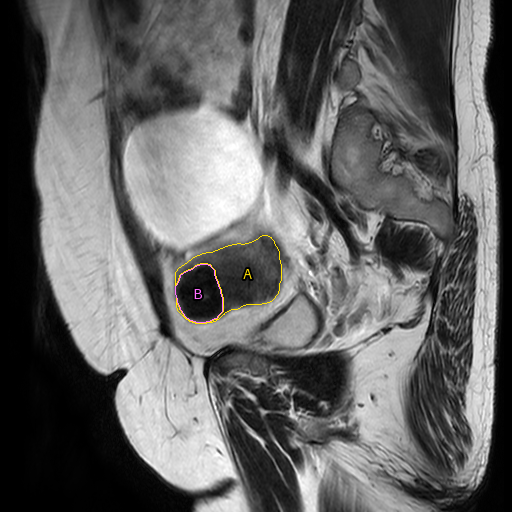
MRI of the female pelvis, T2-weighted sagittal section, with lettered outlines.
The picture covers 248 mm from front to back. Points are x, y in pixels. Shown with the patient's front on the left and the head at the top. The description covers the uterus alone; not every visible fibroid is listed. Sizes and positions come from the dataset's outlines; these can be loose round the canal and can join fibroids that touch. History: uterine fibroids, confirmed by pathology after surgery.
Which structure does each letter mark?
A: myometrium
B: fibroid
This image runs through the lateral part of the uterus. A 2.9 x 2.5 cm intramural/subserosal fibroid is seen at (198, 294). It is T2 hypointense to the myometrium.